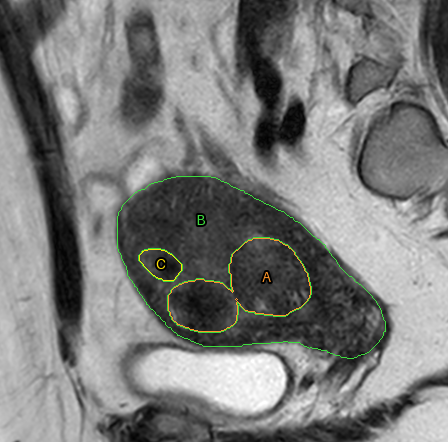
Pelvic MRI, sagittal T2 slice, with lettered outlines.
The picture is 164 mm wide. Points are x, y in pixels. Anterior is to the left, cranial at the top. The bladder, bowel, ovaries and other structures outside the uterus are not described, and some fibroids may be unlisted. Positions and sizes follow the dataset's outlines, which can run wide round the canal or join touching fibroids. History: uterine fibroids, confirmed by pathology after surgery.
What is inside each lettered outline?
A: leiomyoma 1
B: myometrium
C: leiomyoma 2
The plane lies through the myometrium, with the endometrium out of plane. Two leiomyomas are recorded on this image. Leiomyoma 1 at (266, 276): 53 x 32 mm, heterogeneous T2 signal. Leiomyoma 2 at (162, 265): 16 x 11 mm, intramural, T2 isointense to the myometrium. Leiomyoma 1 is larger on neighboring slices.